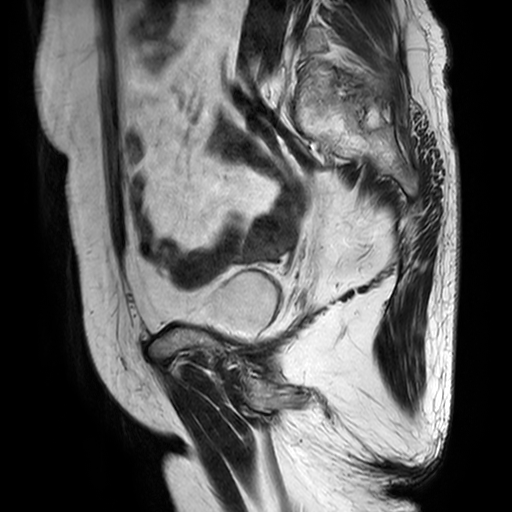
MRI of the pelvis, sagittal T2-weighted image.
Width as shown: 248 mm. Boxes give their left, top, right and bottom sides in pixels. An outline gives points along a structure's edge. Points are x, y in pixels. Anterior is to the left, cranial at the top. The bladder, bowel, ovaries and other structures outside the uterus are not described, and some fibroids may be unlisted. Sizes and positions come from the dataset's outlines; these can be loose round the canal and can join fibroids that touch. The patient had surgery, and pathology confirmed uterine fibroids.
This image runs through the lateral part of the uterus, away from the endometrium.
Positions:
- Uterus with any fibroids: box left=243, top=213, right=298, bottom=260